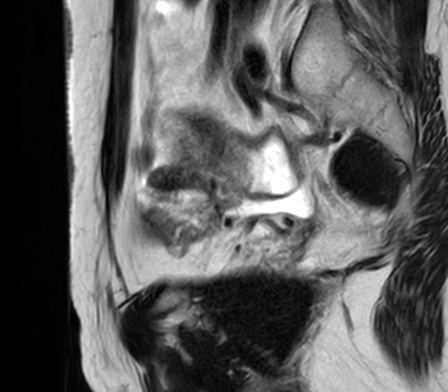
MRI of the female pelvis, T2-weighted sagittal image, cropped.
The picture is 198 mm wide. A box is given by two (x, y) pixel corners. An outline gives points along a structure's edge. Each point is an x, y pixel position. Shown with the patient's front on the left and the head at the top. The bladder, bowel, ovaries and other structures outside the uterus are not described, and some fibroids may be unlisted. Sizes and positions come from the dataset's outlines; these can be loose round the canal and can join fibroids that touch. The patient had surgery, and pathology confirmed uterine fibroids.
Findings: The slice passes through a fibroid, away from the endometrium. A myoma measures 1.3 x 1.2 cm.
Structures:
- Myoma: outline (138, 146) (151, 147) (155, 152) (153, 162) (142, 171) (136, 170) (132, 165) (131, 152) (132, 149)
Impression: Uterine myoma, 1.3 x 1.2 cm in this plane.